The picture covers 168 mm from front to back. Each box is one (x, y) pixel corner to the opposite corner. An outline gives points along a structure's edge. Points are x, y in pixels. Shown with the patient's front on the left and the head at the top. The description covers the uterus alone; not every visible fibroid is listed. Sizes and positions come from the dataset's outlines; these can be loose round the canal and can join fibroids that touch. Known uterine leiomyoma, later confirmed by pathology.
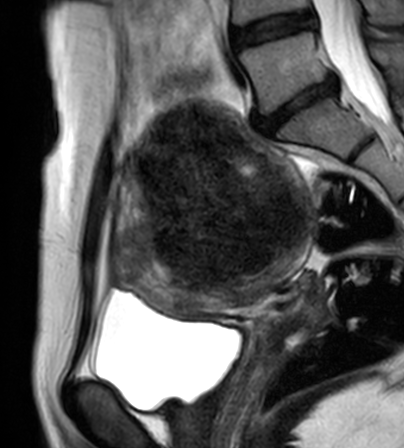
MRI of the uterus, sagittal T2-weighted image, close-up.
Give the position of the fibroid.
Box (133, 100) to (306, 284).
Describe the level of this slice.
This image runs through the lateral part of the uterus.
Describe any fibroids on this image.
There is an 81 x 69 mm intramural/subserosal fibroid. It lies mostly within the myometrium and has a subserosal part. It is hypointense to the myometrium on T2.